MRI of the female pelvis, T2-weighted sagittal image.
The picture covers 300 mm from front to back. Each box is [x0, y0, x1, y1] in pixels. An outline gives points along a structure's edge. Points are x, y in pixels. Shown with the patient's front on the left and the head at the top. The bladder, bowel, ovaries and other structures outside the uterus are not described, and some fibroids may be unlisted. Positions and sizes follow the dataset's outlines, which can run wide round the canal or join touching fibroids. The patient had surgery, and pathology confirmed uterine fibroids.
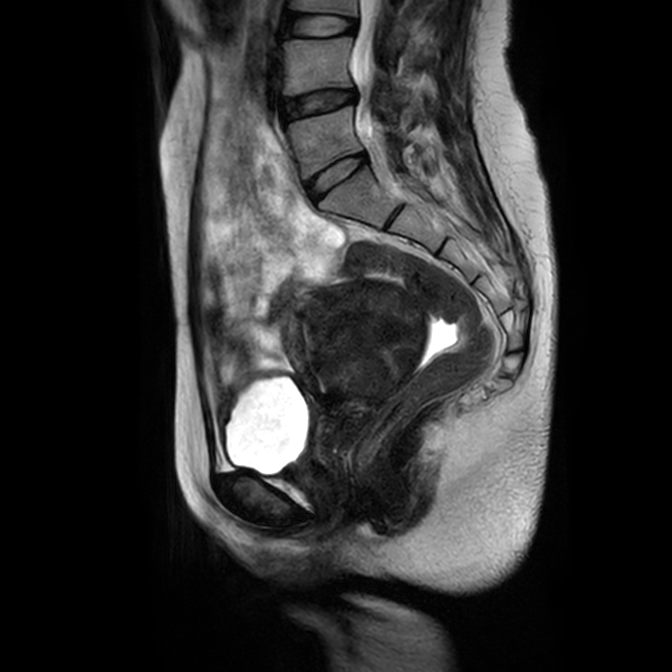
This image runs through the uterine canal. A fibroid measures 5.4 x 4.9 cm. It is about isointense to the myometrium on T2.
Structures:
- Uterus: box [281, 278, 431, 465]
- Uterine canal: outline 304,323 309,359 315,374 322,381 323,391 319,385 318,380 312,372 310,365 307,354
- Fibroid: box [320, 278, 431, 396]